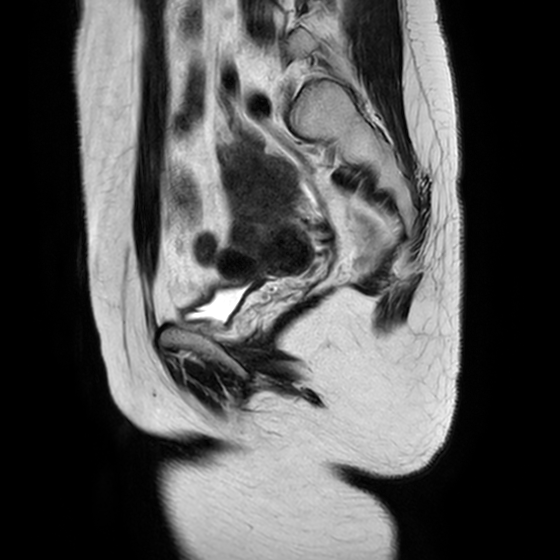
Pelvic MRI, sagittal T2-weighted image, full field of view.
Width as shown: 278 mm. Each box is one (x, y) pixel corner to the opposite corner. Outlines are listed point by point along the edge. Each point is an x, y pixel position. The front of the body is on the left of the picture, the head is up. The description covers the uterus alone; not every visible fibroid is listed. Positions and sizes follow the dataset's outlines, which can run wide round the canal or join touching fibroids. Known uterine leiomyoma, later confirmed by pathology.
The plane lies through the lateral part of the uterus, away from the endometrium. This slice shows at least four fibroids. Fibroid 1: 2.2 x 2.2 cm, intramural/subserosal. Fibroid 2: 1.8 x 1.6 cm, intramural/subserosal. Fibroid 3: 1.1 x 0.9 cm, intramural/subserosal. Fibroid 4: 1.1 x 1.0 cm, intramural. All are T2 hypointense to the myometrium. Fibroid 1 lies mostly within the myometrium and has a subserosal part.
Whole uterus: outline 221,144 244,144 290,161 301,193 297,219 313,251 305,272 287,276 260,272 240,279 219,274 218,259 227,248 234,221 217,156.
Fibroid 1: outline 290,229 307,248 308,262 298,271 280,270 266,258 266,251 273,240 282,231.
Fibroid 2: outline 227,249 247,256 252,262 246,271 232,279 224,278 218,272 219,256.
Fibroid 3: box (222, 168) to (239, 189).
Fibroid 4 lies at box (233, 223) to (253, 241).